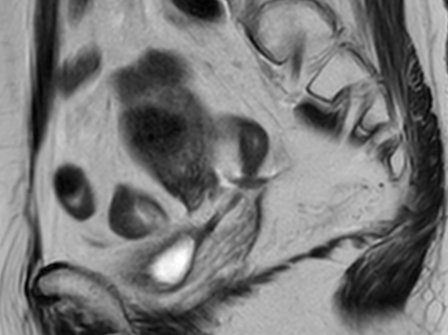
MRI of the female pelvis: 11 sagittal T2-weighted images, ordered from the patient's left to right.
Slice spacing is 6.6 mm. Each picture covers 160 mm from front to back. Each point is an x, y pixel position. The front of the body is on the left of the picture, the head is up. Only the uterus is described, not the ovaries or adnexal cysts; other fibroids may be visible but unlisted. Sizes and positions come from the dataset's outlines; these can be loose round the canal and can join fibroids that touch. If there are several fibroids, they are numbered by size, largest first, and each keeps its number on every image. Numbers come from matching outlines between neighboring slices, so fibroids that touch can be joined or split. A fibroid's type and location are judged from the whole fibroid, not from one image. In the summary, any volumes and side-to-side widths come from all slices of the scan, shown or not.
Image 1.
Level: through the left lateral part of the uterus, away from the endometrium. At least one myoma is seen. Myoma 2: 22 x 17 mm, T2 hypointense to the myometrium. Points: myometrium (190, 170), myoma 2 (156, 131).
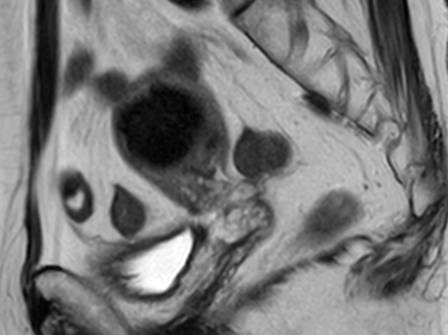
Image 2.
This image runs through the left lateral part of the uterus. At least one myoma is seen. Myoma 2: 31 x 29 mm, intramural, T2 hypointense to the myometrium. Points: myometrium (192, 181), myoma 2 (164, 125).
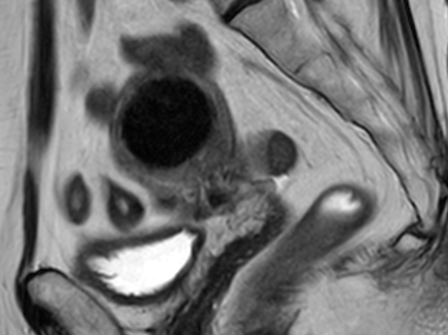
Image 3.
This image runs through the left lateral part of the uterus. Four myomas are recorded on this image. Myoma 2: 35 x 31 mm, intramural, T2 hypointense to the myometrium. Myoma 5: 6 x 5 mm, in the anterior body just above the isthmus. Myoma 14: 7 x 6 mm, intramural, in the left lateral isthmus. Myoma 18: 6 x 5 mm, intramural/subserosal, at the left lateral isthmus. Points: myometrium (221, 167), myoma 2 (168, 121), myoma 5 (165, 202), myoma 14 (215, 200), myoma 18 (202, 214).
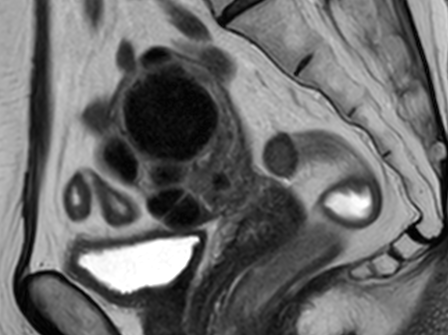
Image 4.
The plane lies through the myometrium, with the endometrium out of plane. Six myomas are recorded on this image. Myoma 1: 12 x 7 mm, in the anterior body, T2 hypointense to the myometrium. Myoma 2: 35 x 33 mm, intramural, T2 hypointense to the myometrium. Myoma 4: 18 x 11 mm, intramural/subserosal, in the anterior uterine body, T2 hypointense to the myometrium. Myoma 5: 19 x 15 mm, intramural/subserosal, in the anterior body just above the isthmus, T2 hypointense to the myometrium. Myoma 6: 11 x 8 mm, subserosal, off the fundus, T2 hypointense to the myometrium. Myoma 12: 7 x 6 mm, intramural. Points: cervical stroma (256, 210), myoma 1 (167, 174), myoma 2 (168, 114), myoma 4 (118, 153), myoma 5 (175, 209), myoma 6 (156, 54), myoma 12 (220, 179).
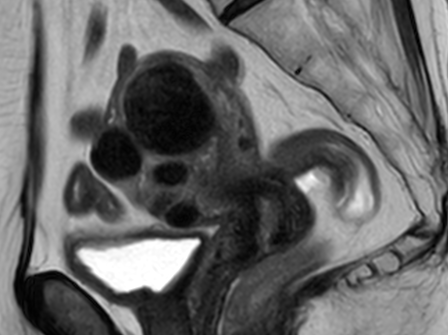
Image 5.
The slice passes through the endocervical canal, with the endometrium out of plane. Five myomas are recorded on this image. Myoma 1: 13 x 10 mm, in the anterior uterine body, T2 hypointense to the myometrium. Myoma 2: 36 x 32 mm, intramural, T2 hypointense to the myometrium. Myoma 4: 19 x 16 mm, intramural/subserosal, in the anterior body, T2 hypointense to the myometrium. Myoma 5: 19 x 13 mm, intramural/subserosal, in the anterior body just above the isthmus, T2 hypointense to the myometrium. Myoma 16: 6 x 5 mm, intramural, low in the posterior body, near the isthmus. Points: myometrium (224, 181), endocervical canal (270, 209), myoma 1 (172, 172), myoma 2 (165, 110), myoma 4 (115, 157), myoma 5 (181, 214), myoma 16 (245, 142).
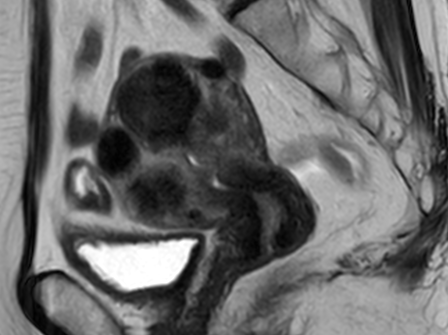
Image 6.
The plane lies through the endocervical canal and the edge of the endometrial canal. This slice shows at least six myomas. Myoma 1: 22 x 18 mm, in the anterior uterine body, T2 hypointense to the myometrium. Myoma 2: 33 x 29 mm, intramural, T2 hypointense to the myometrium. Myoma 4: 19 x 16 mm, intramural/subserosal, in the anterior uterine body, T2 hypointense to the myometrium. Myoma 7: 10 x 9 mm, intramural, in the posterior body, T2 hypointense to the myometrium. Myoma 9: 9 x 7 mm, intramural/subserosal, in the posterior fundus. Myoma 17: 6 x 5 mm, intramural, at the anterior isthmus. Points: myometrium (238, 157), endocervical canal (272, 213), canal at the isthmus (214, 181), endometrial canal (190, 157), myoma 1 (160, 188), myoma 2 (157, 102), myoma 4 (118, 154), myoma 7 (217, 120), myoma 9 (211, 67), myoma 17 (195, 214).
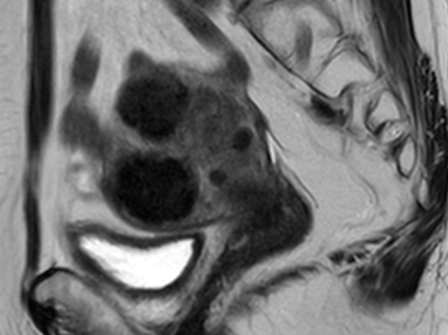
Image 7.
The plane lies through the myometrium beside the endometrial canal. This slice shows at least four myomas. Myoma 1: 32 x 28 mm, intramural/subserosal, in the anterior body, T2 hypointense to the myometrium. Myoma 2: 28 x 26 mm, intramural, T2 hypointense to the myometrium. Myoma 3: 10 x 7 mm, low in the posterior body, near the isthmus. Myoma 11: 7 x 6 mm, intramural. Points: cervical stroma (264, 207), myoma 1 (157, 186), myoma 2 (152, 100), myoma 3 (243, 136), myoma 11 (217, 177).
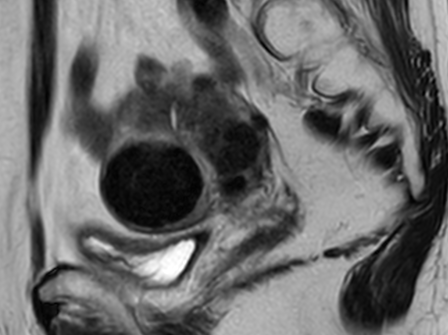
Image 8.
Level: through the myometrium, at the margin of the endometrial canal. This slice shows at least five myomas. Myoma 1: 37 x 31 mm, intramural/subserosal, in the anterior uterine body, T2 hypointense to the myometrium. Myoma 3: 21 x 15 mm, intramural, in the posterior body just above the isthmus, T2 hypointense to the myometrium. Myoma 8: 10 x 7 mm, intramural. Myoma 13: 7 x 5 mm, intramural/subserosal, in the posterior fundus. Myoma 15: 6 x 5 mm, intramural/subserosal, low in the posterior body, near the isthmus. Points: myometrium (202, 117), endometrial canal (172, 104), myoma 1 (153, 184), myoma 3 (242, 152), myoma 8 (231, 186), myoma 13 (203, 82), myoma 15 (259, 120).
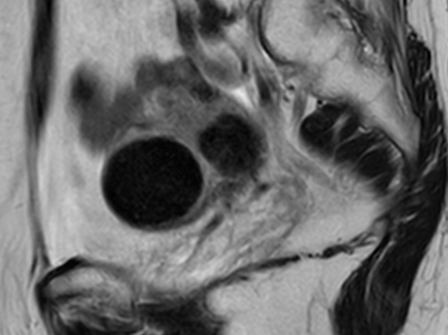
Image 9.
Level: through the right lateral part of the uterus. At least three myomas are seen. Myoma 1: 37 x 34 mm, intramural/subserosal, in the anterior uterine body, T2 hypointense to the myometrium. Myoma 3: 24 x 22 mm, intramural, in the posterior body just above the isthmus, T2 hypointense to the myometrium. Myoma 10: 8 x 6 mm, intramural/subserosal, at the posterior fundus. Points: myometrium (175, 113), myoma 1 (150, 182), myoma 3 (232, 146), myoma 10 (203, 90).
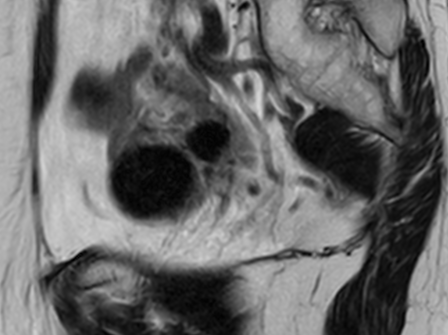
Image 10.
Level: through the right lateral part of the uterus, away from the endometrium. Two myomas are recorded on this image. Myoma 1: 32 x 27 mm, intramural/subserosal, in the anterior uterine body. Myoma 3: 16 x 16 mm, intramural, in the posterior body just above the isthmus. Both are T2 hypointense to the myometrium. Points: myometrium (164, 118), myoma 1 (147, 184), myoma 3 (207, 139).
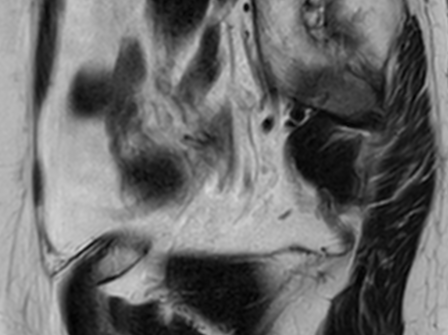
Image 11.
The slice passes through fibroid tissue at the edge of the uterus. At least one myoma is seen. Myoma 1: 24 x 20 mm, intramural/subserosal, in the anterior uterine body. Points: myoma 1 (153, 178).
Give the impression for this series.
At least 18 myomas are recorded. Myoma 1, the largest (image 9): 37 x 34 mm, intramural/subserosal, in the anterior uterine body, T2 hypointense to the myometrium. Myoma 2 (image 4): 35 x 33 mm, intramural, T2 hypointense to the myometrium. Myoma 3 (image 9): 24 x 22 x 26 mm, intramural, low in the posterior body, near the isthmus, T2 hypointense to the myometrium. The myomas together take up about 71 mL.